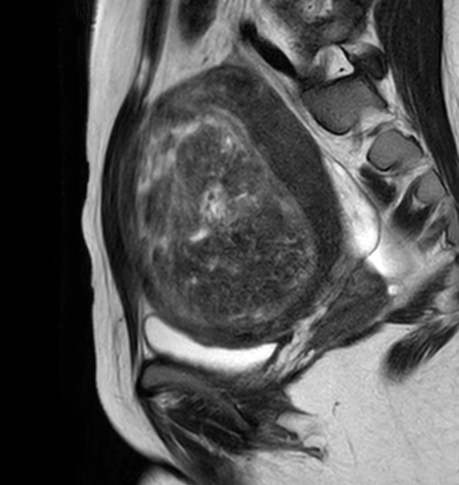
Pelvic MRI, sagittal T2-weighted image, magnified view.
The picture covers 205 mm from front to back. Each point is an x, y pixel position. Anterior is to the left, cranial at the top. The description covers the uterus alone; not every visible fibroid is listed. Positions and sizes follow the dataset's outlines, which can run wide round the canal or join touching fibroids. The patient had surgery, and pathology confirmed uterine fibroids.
This image runs through the lateral part of the uterus. A fibroid measures 9.9 x 7.7 cm. It is heterogeneous on T2, with areas of lower and higher signal.
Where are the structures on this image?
The myometrium lies at (294, 158).
Fibroid: (227, 245).